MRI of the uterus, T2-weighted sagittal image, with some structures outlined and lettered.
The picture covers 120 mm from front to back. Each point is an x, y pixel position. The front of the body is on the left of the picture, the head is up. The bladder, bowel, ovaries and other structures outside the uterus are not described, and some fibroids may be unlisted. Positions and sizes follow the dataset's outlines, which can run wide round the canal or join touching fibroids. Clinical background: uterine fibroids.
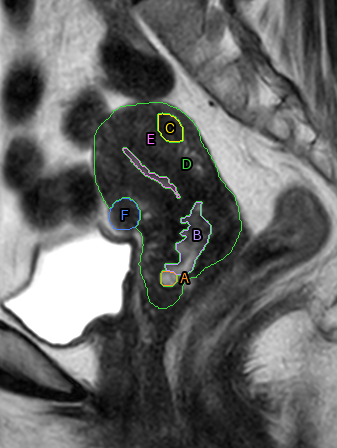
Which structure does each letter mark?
A: nabothian cyst
B: endocervical canal
C: myoma 2
D: myometrium and cervical stroma
E: endometrium
F: myoma 1
The plane lies along the endocervical canal and up the endometrial canal. The uterus lies anteverted. Size of the uterus in this plane: 74 x 48 mm, myomas included. Two myomas are recorded on this image. Myoma 1 at (124, 214): 12 x 11 mm, intramural/subserosal, in the anterior uterine body, T2 isointense to the myometrium. Myoma 2 at (169, 127): 13 x 8 mm, intramural, in the posterior uterine body. There is a nabothian cyst of 6 mm.